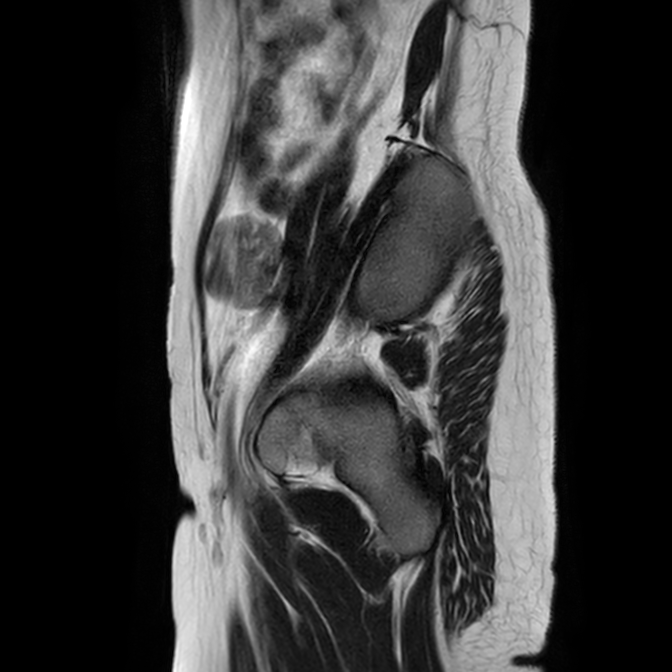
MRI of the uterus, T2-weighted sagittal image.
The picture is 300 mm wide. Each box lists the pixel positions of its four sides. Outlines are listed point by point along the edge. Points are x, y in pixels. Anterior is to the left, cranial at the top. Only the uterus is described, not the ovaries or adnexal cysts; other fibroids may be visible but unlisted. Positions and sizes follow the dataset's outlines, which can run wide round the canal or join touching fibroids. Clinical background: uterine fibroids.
Level: through a fibroid, away from the endometrium. There is a 44 x 37 mm leiomyoma.